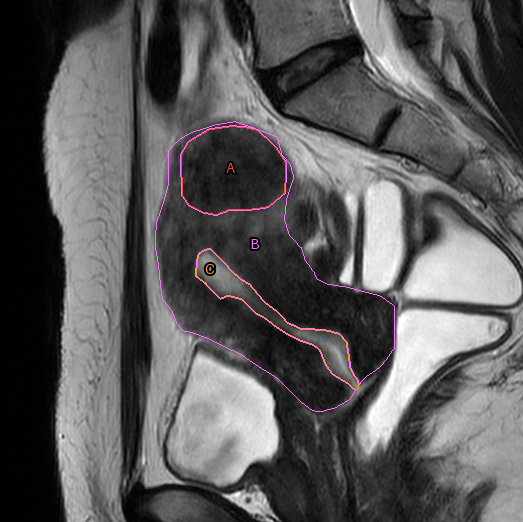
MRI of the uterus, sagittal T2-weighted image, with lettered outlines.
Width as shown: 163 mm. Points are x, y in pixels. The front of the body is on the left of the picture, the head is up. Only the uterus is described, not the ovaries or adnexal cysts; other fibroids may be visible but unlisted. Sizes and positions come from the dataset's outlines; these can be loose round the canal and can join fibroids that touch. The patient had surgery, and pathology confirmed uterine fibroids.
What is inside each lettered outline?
A: fibroid
B: myometrium and cervical stroma
C: endometrial and endocervical canal
Level: through the endometrial and endocervical canals. The uterus lies anteverted. There is a 3.5 x 3.0 cm intramural/subserosal fibroid in the posterior fundus. Endometrial thickness is about 8 mm here.